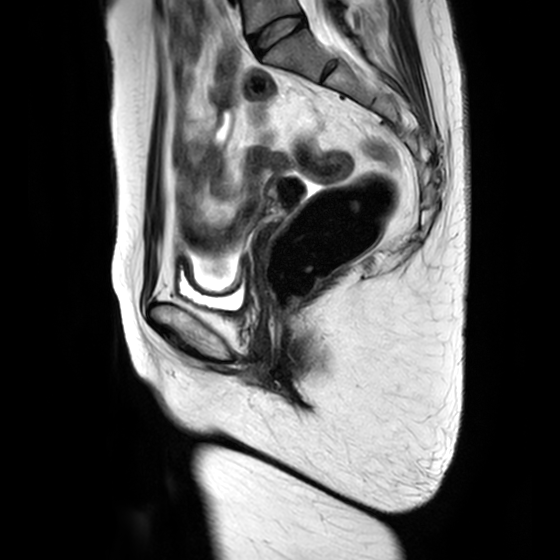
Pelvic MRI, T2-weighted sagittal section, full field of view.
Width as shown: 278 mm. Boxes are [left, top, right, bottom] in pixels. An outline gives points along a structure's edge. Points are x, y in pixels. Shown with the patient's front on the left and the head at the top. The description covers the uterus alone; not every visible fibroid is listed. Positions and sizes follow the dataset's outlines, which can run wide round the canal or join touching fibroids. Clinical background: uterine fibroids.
Level: through fibroid tissue at the edge of the uterus. There is an 18 x 15 mm fibroid. On T2 it is hypointense relative to the myometrium.
The fibroid is seen at outline 283,178 298,178 306,187 306,192 289,211 282,208 277,197 278,181.